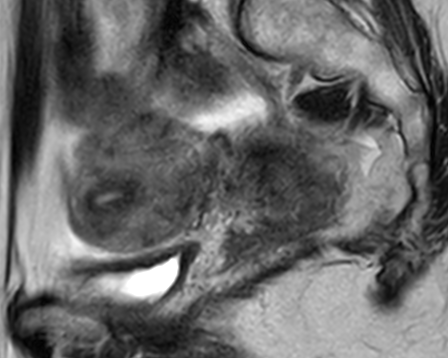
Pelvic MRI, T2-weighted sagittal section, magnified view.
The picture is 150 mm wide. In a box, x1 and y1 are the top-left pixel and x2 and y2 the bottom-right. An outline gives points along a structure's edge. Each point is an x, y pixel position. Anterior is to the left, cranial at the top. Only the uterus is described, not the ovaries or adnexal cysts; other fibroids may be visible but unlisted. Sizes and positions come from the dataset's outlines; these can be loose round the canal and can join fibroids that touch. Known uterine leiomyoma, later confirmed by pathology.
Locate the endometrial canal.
Box x1=93 y1=192 x2=120 y2=202.
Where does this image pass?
The plane lies through the edge of the endometrial canal.